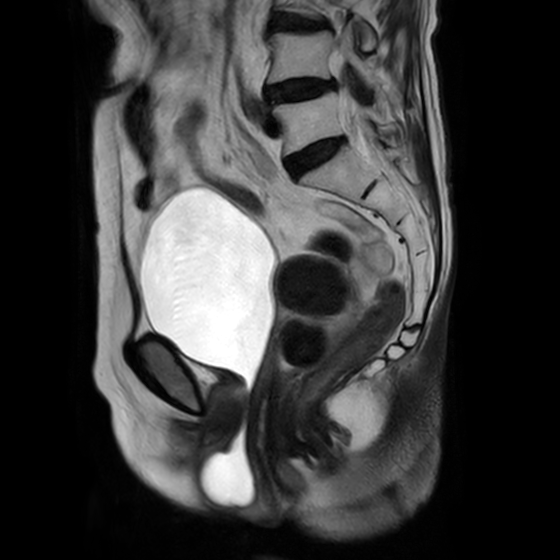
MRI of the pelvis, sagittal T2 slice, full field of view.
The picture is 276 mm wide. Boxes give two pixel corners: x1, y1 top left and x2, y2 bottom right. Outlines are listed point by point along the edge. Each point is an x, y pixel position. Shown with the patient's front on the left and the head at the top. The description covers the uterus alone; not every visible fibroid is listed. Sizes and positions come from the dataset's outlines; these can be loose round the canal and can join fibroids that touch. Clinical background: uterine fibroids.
The plane lies through the myometrium beside the endometrial canal. This slice shows at least two myomas. Myoma 1: 37 x 32 mm, intramural/subserosal. Myoma 2: 26 x 24 mm, intramural. Both are T2 hypointense to the myometrium. Myoma 1 bulges the serosal contour.
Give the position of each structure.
The uterus with any fibroids is seen at outline 305,252 330,256 347,268 359,296 357,319 345,342 319,369 287,387 264,386 258,378 278,313 274,274 284,258.
Myoma 1 lies at outline 295,257 313,257 338,267 348,285 347,299 340,312 303,315 279,302 277,282 280,270.
Myoma 2 occupies outline 291,320 298,320 307,326 321,327 324,330 326,348 321,361 314,366 297,367 284,358 281,349 282,330.